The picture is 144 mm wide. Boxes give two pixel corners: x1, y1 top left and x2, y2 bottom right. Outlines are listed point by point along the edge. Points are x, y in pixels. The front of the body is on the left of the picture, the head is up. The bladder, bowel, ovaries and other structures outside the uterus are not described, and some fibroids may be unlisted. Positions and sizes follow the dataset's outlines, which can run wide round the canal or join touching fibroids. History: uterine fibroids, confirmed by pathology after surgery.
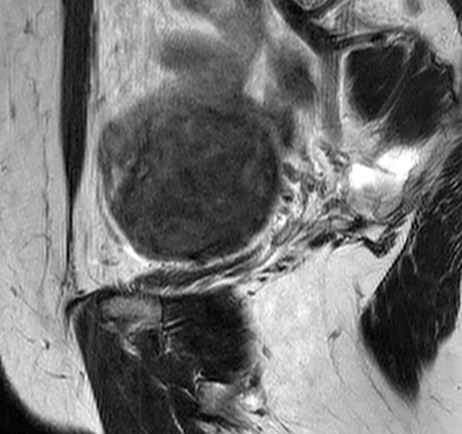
MRI of the female pelvis, T2-weighted sagittal section, cropped.
The slice passes through a fibroid, away from the endometrium. A myoma measures 6.0 x 5.2 cm.
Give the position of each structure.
The myoma lies at outline 160,106 256,114 283,137 276,208 256,239 228,257 146,260 118,234 107,176.